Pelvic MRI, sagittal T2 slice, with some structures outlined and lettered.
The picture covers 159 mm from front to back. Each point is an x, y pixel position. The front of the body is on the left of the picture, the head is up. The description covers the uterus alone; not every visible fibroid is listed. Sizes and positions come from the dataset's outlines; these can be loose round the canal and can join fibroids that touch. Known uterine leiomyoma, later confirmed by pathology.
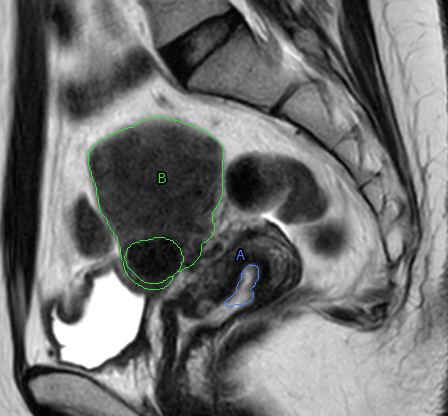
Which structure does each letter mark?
A: endocervical canal
B: myometrium and cervical stroma
The slice passes through the cervix and its canal but beside the endometrium. An intramural/subserosal myoma at (152, 261) measures 20 x 16 mm. It bulges the serosal contour. It is T2 hypointense to the myometrium.